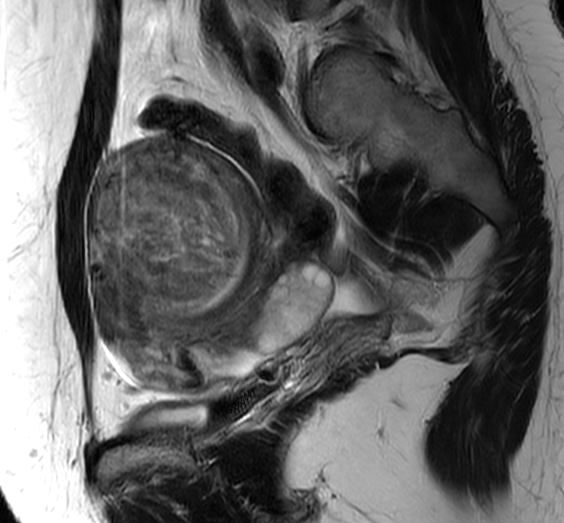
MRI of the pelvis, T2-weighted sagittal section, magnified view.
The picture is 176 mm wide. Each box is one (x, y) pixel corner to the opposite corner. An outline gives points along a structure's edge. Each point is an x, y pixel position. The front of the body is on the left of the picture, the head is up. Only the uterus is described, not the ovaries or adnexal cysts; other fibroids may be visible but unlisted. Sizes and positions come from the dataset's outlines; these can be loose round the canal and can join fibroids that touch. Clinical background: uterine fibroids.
Level: through the body of the uterus and its endometrium. A transmural (submucosal/subserosal) myoma measures 5.2 x 4.6 cm.